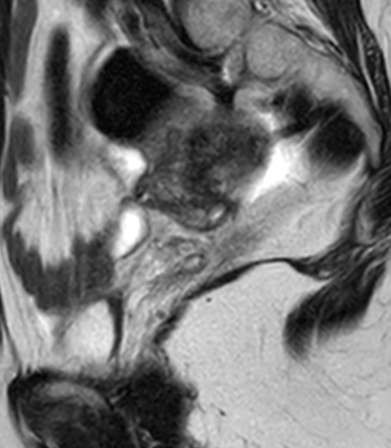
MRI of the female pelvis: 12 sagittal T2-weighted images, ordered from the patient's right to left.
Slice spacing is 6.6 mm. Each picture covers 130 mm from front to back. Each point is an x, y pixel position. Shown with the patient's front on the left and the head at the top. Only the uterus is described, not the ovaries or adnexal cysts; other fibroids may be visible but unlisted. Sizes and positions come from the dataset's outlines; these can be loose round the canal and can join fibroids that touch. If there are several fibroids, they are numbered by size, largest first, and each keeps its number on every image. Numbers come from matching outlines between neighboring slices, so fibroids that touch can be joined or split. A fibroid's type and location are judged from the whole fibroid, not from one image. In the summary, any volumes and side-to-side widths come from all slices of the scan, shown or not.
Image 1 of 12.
The slice passes through the right lateral part of the uterus.
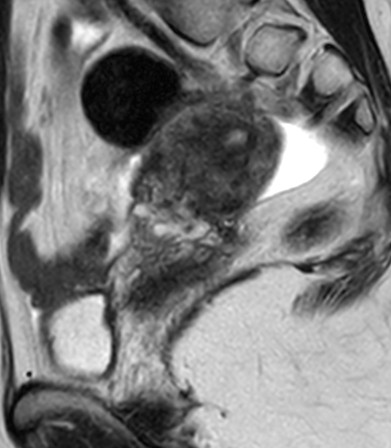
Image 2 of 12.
This image runs through the myometrium, at the margin of the endometrial canal.
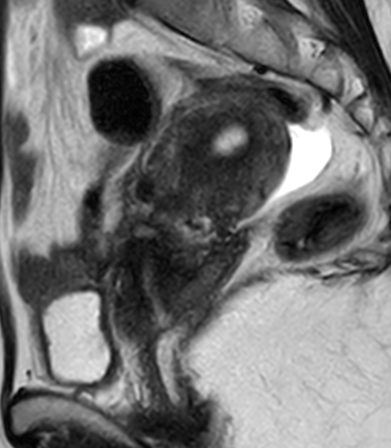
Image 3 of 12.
The plane lies along the endocervical canal and up the endometrial canal. The uterus is 9.1 x 4.6 cm on this image, fibroids included. One fibroid is recorded on this image. Fibroid 3 at (144, 190): 9 x 7 mm, intramural, low in the anterior body, near the isthmus.
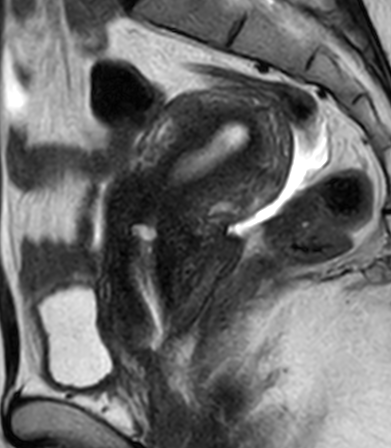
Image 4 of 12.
The slice passes through the endometrial and endocervical canals. The uterus is 9.4 x 5.3 cm on this image. The endometrium is about 8 mm thick on this image.
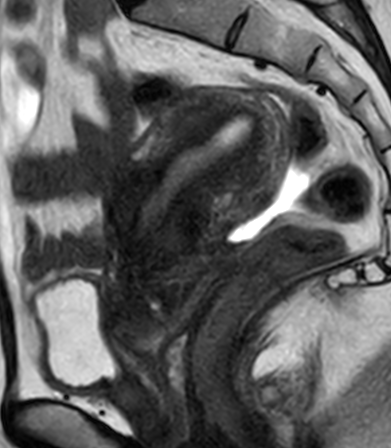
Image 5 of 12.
This image runs through the body of the uterus and its endometrium. A 2 mm nabothian cyst is seen.
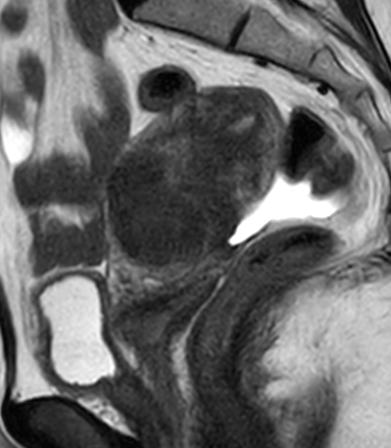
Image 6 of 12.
The plane lies through the edge of the endometrial canal. At least one fibroid is seen. Fibroid 1 at (159, 223): 4.4 x 3.8 cm, in the left lateral uterine body, T2 hypointense to the myometrium.
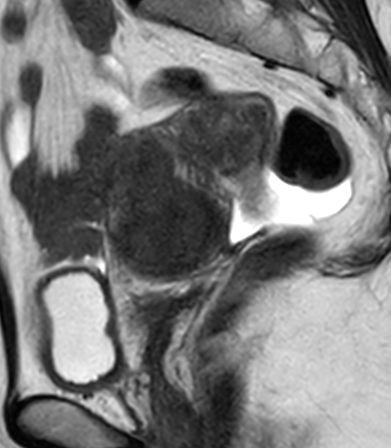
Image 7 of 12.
The plane lies through the left lateral part of the uterus. One fibroid is recorded on this image. Fibroid 1 at (161, 226): 5.0 x 3.8 cm, in the left lateral body, T2 hypointense to the myometrium.
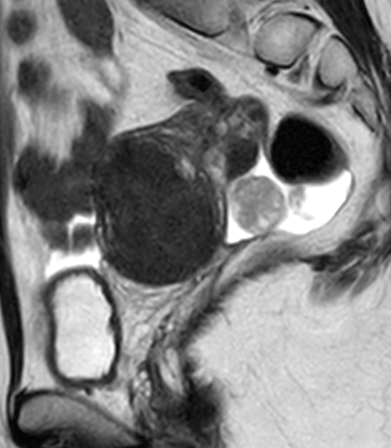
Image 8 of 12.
The slice passes through the left lateral part of the uterus. Two fibroids are recorded on this image. Fibroid 1 at (157, 226): 5.1 x 4.2 cm, in the left lateral body. Fibroid 2 at (241, 156): 1.6 x 1.1 cm, intramural/subserosal, in the left lateral body just below the fundus. Both are T2 hypointense to the myometrium.
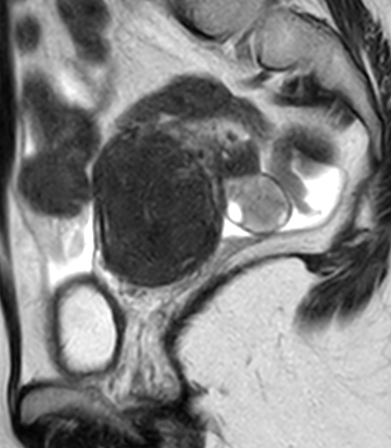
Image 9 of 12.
The plane lies through the left lateral part of the uterus. At least two fibroids are seen. Fibroid 1 at (157, 221): 5.2 x 4.4 cm, in the left lateral body. Fibroid 2 at (246, 159): 1.2 x 1.2 cm, intramural/subserosal, high in the left lateral body, near the fundus. Both are T2 hypointense to the myometrium.
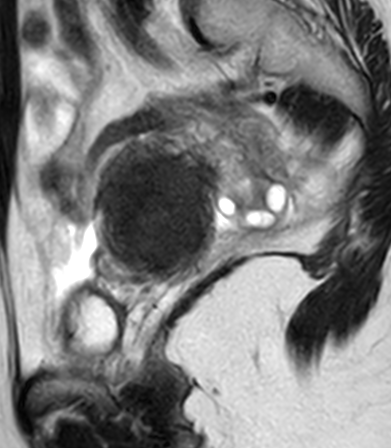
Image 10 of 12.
Level: through the left lateral part of the uterus. At least one fibroid is seen. Fibroid 1 at (155, 207): 4.4 x 4.2 cm, in the left lateral uterine body.
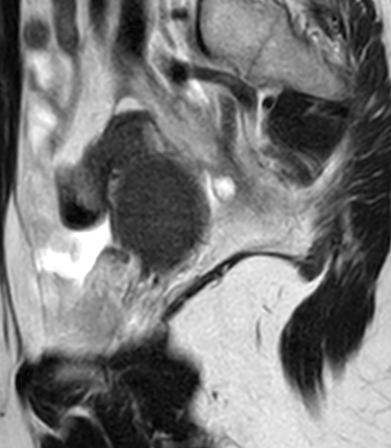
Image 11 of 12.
This image runs through the left lateral part of the uterus, away from the endometrium. One fibroid is recorded on this image. Fibroid 1 at (157, 215): 3.7 x 2.8 cm, in the left lateral uterine body. This slice cuts fibroid 1 off-center.
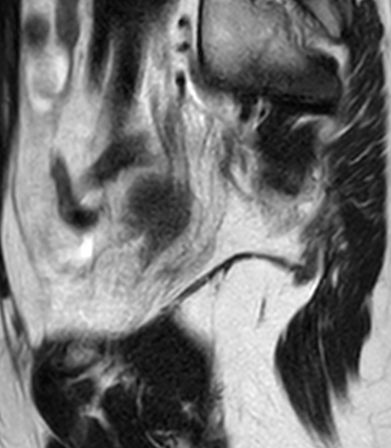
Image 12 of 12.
The slice passes through the left lateral part of the uterus, away from the endometrium. At least one fibroid is seen. Fibroid 1 at (157, 205): 1.9 x 1.6 cm, in the left lateral uterine body.
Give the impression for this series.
Uterine size with any fibroids: about 9.4 x 5.3 x 7.9 cm, 160 mL. At least three fibroids are recorded. Fibroid 1, the largest (image 9): 5.2 x 4.4 x 4.6 cm, in the left lateral body, T2 hypointense to the myometrium. Fibroid 2 (image 8): 1.6 x 1.1 cm, intramural/subserosal, in the left lateral body just below the fundus, T2 hypointense to the myometrium. Fibroid 3 (image 3): 9 x 7 mm, intramural, low in the anterior body, near the isthmus. The fibroids together take up about 54 mL. One nabothian cyst of 2 mm. The diagnosis of leiomyoma was confirmed by pathology.